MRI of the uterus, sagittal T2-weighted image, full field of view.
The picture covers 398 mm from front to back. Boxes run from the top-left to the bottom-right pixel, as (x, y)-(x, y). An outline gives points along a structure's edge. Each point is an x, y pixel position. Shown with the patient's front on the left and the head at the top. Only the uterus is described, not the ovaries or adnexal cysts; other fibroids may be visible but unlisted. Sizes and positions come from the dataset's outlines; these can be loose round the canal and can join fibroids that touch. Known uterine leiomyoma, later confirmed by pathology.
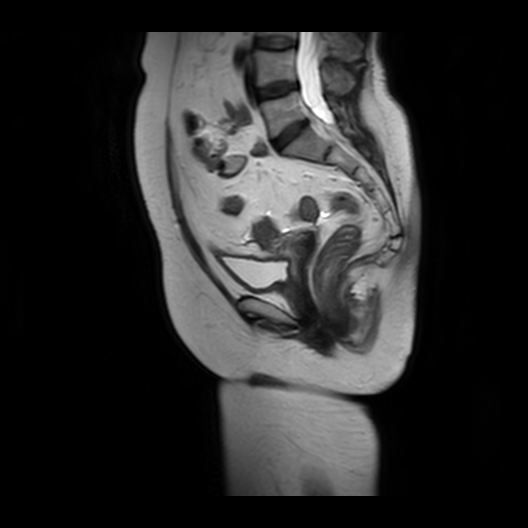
The slice passes through the lateral part of the uterus, away from the endometrium.
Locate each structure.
The uterus with any fibroids (part 1) lies at outline (265, 216) (278, 234) (276, 243) (269, 249) (262, 248) (257, 240) (251, 235) (255, 224).
The uterus with any fibroids (part 2) lies at outline (304, 235) (310, 236) (311, 245) (306, 255) (301, 255) (297, 251) (294, 241) (295, 239).